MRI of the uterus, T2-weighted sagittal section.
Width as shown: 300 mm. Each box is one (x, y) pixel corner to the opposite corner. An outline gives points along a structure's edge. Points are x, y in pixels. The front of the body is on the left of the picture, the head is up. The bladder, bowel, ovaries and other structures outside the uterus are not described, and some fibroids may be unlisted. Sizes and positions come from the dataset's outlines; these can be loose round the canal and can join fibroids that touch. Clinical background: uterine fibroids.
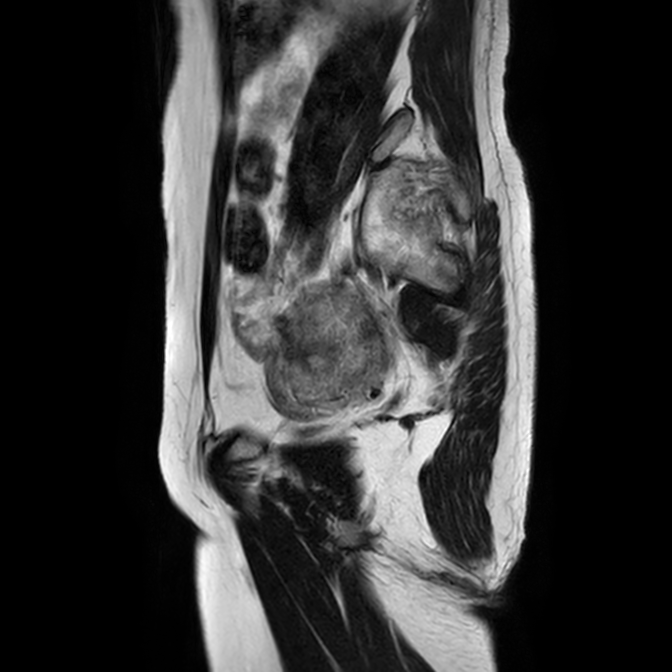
This image runs through the edge of the endometrial canal. Two myomas are recorded on this image. Myoma 1 at (283, 322): 9 x 8 mm, at the anterior fundus, T2 hypointense to the myometrium. Myoma 2 at (367, 333): 6 x 4 mm, in the posterior body just above the isthmus. Myoma 1 is larger on neighboring slices.